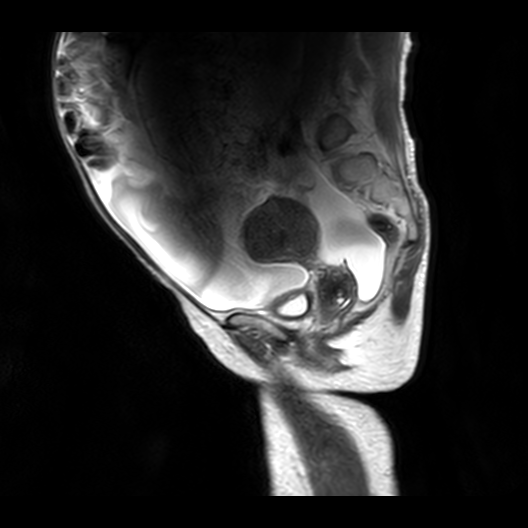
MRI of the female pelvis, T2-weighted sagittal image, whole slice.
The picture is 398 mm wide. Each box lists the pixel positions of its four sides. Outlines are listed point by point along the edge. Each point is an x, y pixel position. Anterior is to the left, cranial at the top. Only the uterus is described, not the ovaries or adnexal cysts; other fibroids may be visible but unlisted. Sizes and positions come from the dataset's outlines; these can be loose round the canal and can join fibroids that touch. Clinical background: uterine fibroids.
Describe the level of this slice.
The slice passes through the lateral part of the uterus, away from the endometrium.
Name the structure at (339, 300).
Nabothian cyst.
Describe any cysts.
An 11 mm nabothian cyst is seen.
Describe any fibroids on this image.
A 37 x 34 mm fibroid is seen. It is larger on neighboring slices.
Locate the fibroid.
Box left=243, top=214, right=285, bottom=258.